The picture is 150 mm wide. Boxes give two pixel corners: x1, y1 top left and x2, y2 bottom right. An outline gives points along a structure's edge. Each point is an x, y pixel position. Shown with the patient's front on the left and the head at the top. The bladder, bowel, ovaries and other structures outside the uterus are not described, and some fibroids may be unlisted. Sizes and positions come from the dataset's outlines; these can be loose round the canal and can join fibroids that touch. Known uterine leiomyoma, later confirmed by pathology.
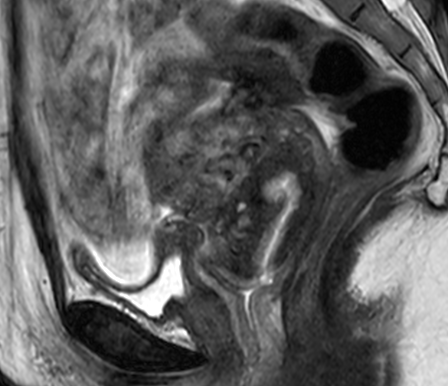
Pelvic MRI, T2-weighted sagittal image, close-up.
The slice passes through the cervix and its canal but beside the endometrium.
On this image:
- Uterus: box x1=144 y1=108 x2=330 y2=286
- Endocervical canal: outline 284,173 294,173 300,192 296,200 296,208 284,225 281,242 271,265 271,271 275,277 257,284 254,258 267,226 284,203 284,199 277,195 268,199 264,193 264,185 278,179